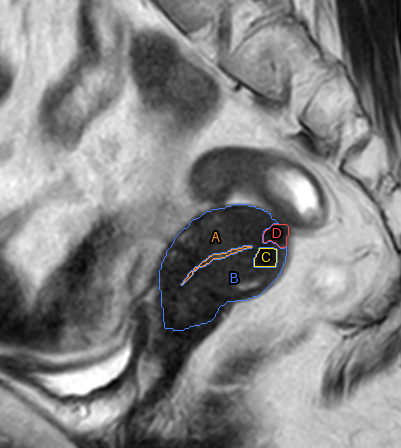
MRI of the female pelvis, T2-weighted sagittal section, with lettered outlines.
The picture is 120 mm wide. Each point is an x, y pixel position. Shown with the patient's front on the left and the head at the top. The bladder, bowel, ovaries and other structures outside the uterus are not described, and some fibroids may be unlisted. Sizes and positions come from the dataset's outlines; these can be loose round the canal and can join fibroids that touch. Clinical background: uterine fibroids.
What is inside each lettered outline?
A: endometrial canal
B: myometrium
C: fibroid 2
D: fibroid 1
This image runs through the endometrial canal. At least two fibroids are seen. Fibroid 1 at (278, 233): 9 x 8 mm, intramural/subserosal. Fibroid 2 at (266, 256): 9 x 8 mm.